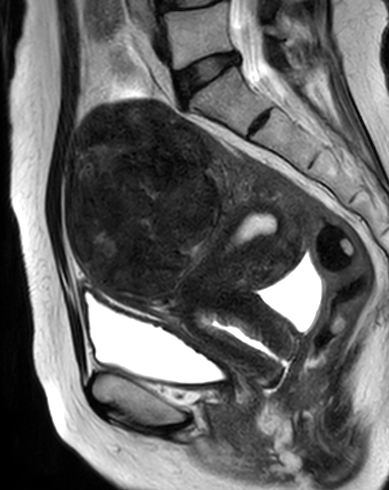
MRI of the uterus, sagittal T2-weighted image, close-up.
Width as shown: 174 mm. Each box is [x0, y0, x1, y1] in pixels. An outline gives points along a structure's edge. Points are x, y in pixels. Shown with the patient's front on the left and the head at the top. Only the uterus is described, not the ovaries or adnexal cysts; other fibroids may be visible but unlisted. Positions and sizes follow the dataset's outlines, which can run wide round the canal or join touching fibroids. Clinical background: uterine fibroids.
Findings: The slice passes along the endocervical canal and up the endometrial canal. The uterus is 149 x 100 mm on this image, fibroids included. A 94 x 75 mm intramural/subserosal fibroid is seen. It is T2 hypointense to the myometrium. The endometrium is about 8 mm thick on this image.
Impression: Intramural/subserosal uterine fibroid, 94 x 75 mm in this plane.